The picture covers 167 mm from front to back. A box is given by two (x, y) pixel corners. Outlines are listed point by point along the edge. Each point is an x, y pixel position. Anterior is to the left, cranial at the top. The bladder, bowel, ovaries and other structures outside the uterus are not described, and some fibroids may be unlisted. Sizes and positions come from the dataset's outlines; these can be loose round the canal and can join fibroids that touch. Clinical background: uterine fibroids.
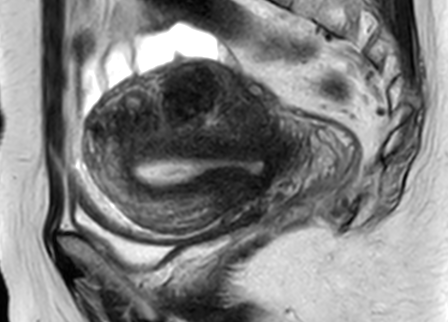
Pelvic MRI, T2-weighted sagittal image, cropped.
The slice passes through the body of the uterus and its endometrium. At least three leiomyomas are seen. Leiomyoma 1: 25 x 19 mm, intramural, in the posterior body, T2 hypointense to the myometrium. Leiomyoma 2: 21 x 19 mm, at the posterior fundus. Leiomyoma 3: 7 x 5 mm, intramural, in the posterior fundus. Endometrial thickness is about 9 mm here.
The whole uterus lies at box (84, 60)-(308, 232).
The endometrium is seen at box (131, 160)-(261, 184).
Leiomyoma 1 lies at box (163, 68)-(216, 124).
Leiomyoma 2: box (107, 92)-(158, 140).
Leiomyoma 3 is seen at box (90, 120)-(103, 137).